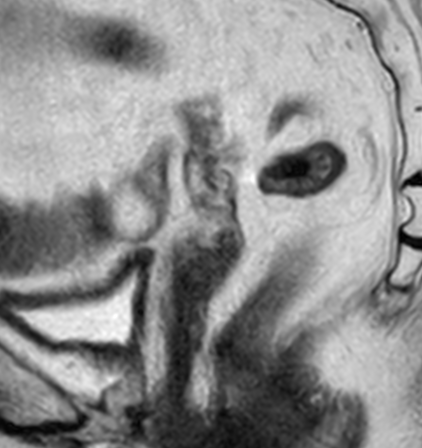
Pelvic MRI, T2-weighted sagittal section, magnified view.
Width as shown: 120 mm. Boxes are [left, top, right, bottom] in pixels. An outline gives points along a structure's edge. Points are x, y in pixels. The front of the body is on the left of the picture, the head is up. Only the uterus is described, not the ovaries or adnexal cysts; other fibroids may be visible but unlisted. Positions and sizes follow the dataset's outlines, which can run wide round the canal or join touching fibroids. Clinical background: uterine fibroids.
This image runs through the cervix, with little or none of the uterine body in plane.
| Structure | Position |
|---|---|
| cervix | outline 217,243 224,248 220,264 201,289 189,287 184,280 186,264 196,252 |